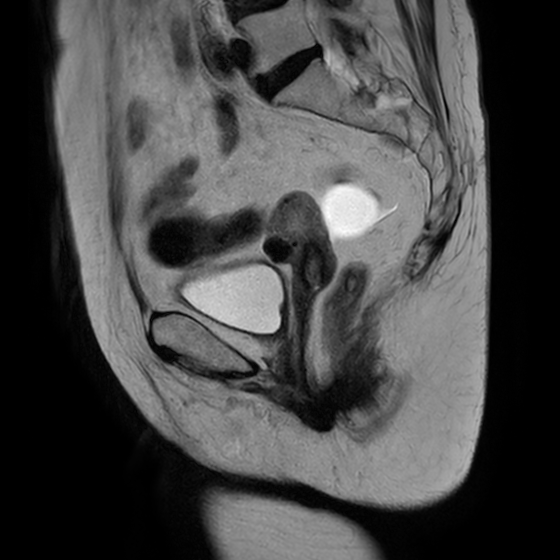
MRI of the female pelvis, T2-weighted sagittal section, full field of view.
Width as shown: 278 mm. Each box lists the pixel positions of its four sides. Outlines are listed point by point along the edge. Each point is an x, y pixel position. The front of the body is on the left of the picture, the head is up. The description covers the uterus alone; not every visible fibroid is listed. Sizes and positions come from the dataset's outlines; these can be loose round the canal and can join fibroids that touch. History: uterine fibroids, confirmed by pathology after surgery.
The slice passes through the endometrial and endocervical canals. The uterus is 56 x 36 mm on this image, fibroids included. An intramural/subserosal fibroid measures 16 x 13 mm. It lies mostly within the myometrium and has a subserosal part. On T2 it is hypointense relative to the myometrium.
[{"name": "uterus with any fibroids", "at": "box left=262, top=190, right=337, bottom=300"}, {"name": "endometrial and endocervical canal", "at": "outline (295, 211) (303, 211) (306, 213) (306, 236) (320, 259) (319, 285) (316, 287) (311, 287) (306, 274) (309, 252) (308, 244) (298, 229) (287, 228) (288, 219)"}, {"name": "fibroid", "at": "box left=262, top=237, right=292, bottom=262"}]